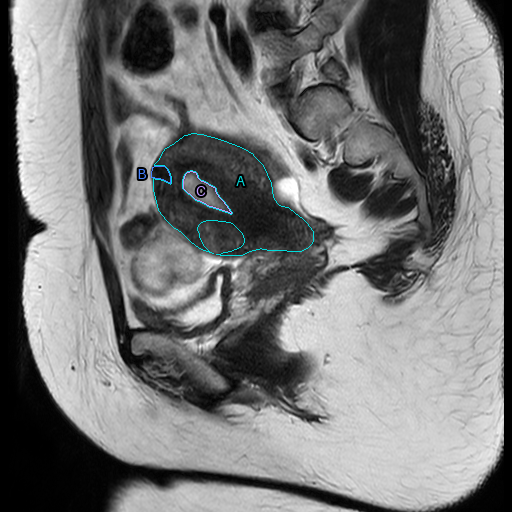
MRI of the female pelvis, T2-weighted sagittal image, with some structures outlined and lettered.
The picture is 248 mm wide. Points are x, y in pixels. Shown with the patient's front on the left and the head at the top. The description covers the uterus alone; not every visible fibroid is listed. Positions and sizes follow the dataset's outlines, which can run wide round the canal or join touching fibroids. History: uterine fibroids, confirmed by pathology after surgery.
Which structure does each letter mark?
A: myometrium
B: leiomyoma 2
C: endometrial canal
The slice passes through the endometrial canal. This slice shows at least two leiomyomas. Leiomyoma 1 at (218, 237): 2.3 x 1.7 cm, intramural, in the anterior uterine body, heterogeneous T2 signal. Leiomyoma 2 at (158, 172): 1.2 x 0.9 cm, intramural/subserosal, at the fundus, T2 hypointense to the myometrium.